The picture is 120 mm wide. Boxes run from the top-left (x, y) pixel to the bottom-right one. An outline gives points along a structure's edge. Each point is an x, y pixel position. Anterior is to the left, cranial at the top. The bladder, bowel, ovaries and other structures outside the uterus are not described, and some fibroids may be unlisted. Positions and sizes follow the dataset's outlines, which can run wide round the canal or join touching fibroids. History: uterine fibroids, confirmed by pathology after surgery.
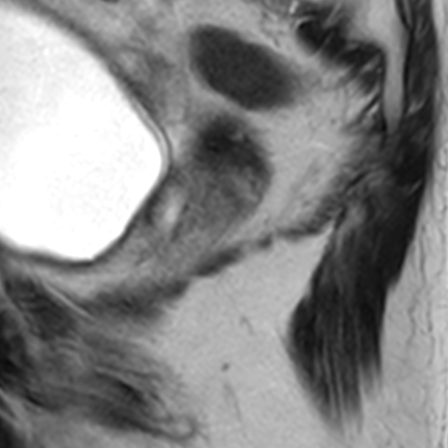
Pelvic MRI, T2-weighted sagittal image, magnified view.
The plane lies through the lateral part of the uterus, away from the endometrium. A 2.1 x 1.4 cm fibroid is seen. It is larger on neighboring slices. It is hypointense to the myometrium on T2.
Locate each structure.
The uterus is seen at outline 215,111 237,116 259,138 272,166 256,206 239,225 184,239 179,232 193,190 184,173 180,142 193,118.
Fibroid: outline 221,122 228,122 250,140 259,153 263,175 245,169 214,171 201,160 197,149 201,133.